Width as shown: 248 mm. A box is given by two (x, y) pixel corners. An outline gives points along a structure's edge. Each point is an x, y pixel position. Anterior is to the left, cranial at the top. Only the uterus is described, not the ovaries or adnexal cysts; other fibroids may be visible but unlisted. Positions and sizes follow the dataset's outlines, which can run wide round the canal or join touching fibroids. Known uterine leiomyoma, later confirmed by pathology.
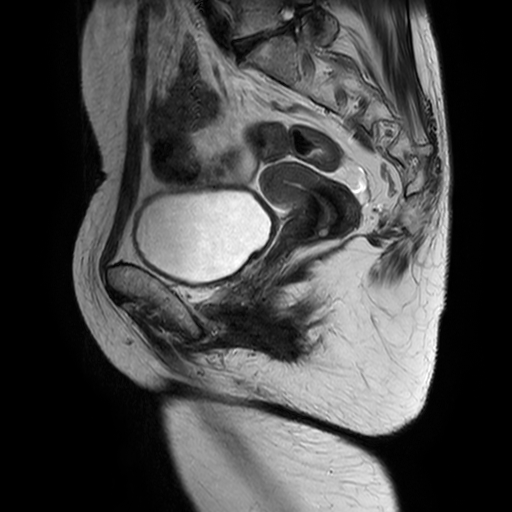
MRI of the uterus, sagittal T2 slice, whole slice.
The plane lies along the endocervical canal and up the endometrial canal. Size of the uterus in this plane: 52 x 35 mm. There is a nabothian cyst of 5 mm.
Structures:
- Whole uterus: outline (284, 162) (297, 162) (343, 184) (355, 196) (356, 220) (338, 234) (285, 235) (282, 232) (285, 224) (302, 215) (306, 209) (299, 203) (287, 207) (273, 205) (261, 189) (259, 179) (263, 170)
- Endometrial and endocervical canal: outline (283, 180) (297, 183) (305, 189) (317, 193) (332, 205) (335, 211) (335, 217) (328, 227) (328, 230) (325, 227) (320, 228) (317, 231) (318, 235) (314, 234) (313, 226) (317, 225) (321, 214) (318, 200) (310, 192) (284, 182)
- Nabothian cyst: box (318, 228)-(327, 236)